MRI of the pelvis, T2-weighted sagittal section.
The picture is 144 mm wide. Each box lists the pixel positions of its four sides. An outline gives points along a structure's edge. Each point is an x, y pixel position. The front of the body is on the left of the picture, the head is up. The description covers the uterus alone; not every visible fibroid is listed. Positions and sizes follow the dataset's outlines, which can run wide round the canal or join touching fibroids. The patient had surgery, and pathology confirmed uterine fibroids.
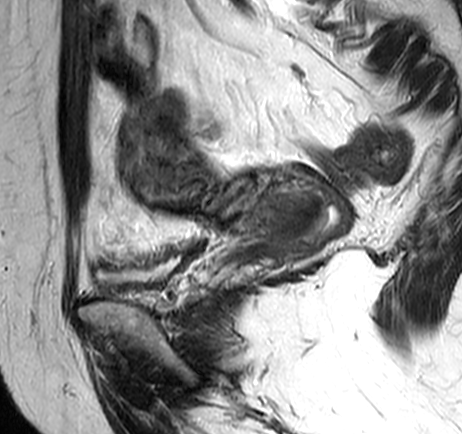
Level: through the lateral part of the uterus.
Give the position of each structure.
The uterus is seen at box left=116, top=87, right=326, bottom=241.